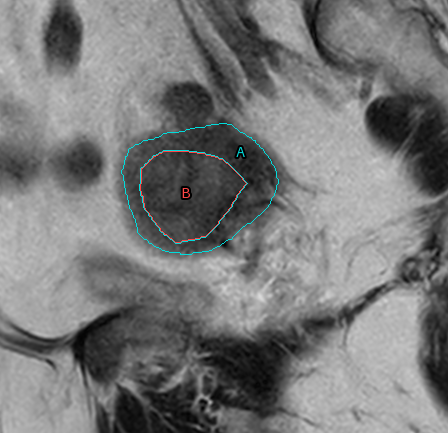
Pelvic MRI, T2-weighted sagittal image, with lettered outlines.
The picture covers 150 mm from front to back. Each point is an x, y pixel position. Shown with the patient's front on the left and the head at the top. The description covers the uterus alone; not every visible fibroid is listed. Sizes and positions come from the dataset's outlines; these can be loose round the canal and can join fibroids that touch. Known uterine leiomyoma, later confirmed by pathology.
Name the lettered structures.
A: myometrium
B: myoma
Level: through the lateral part of the uterus. A myoma measures 36 x 31 mm. It is larger on neighboring slices. It is T2 isointense to the myometrium.